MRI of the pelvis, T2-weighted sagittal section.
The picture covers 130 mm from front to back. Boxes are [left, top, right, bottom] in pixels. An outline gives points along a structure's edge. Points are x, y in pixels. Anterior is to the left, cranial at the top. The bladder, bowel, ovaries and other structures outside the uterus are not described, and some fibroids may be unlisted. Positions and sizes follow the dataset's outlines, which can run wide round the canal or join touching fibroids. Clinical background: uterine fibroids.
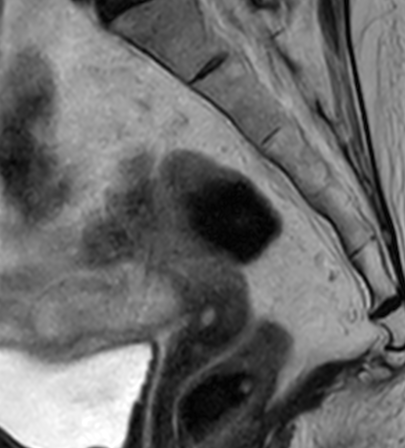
This image runs through the cervix and its canal but beside the endometrium.
The uterus is seen at outline 136,182 159,182 175,192 197,236 242,277 247,309 243,328 235,336 210,346 179,341 179,331 195,311 193,278 135,238 109,207 111,188.
Endocervical canal: box [201, 308, 213, 328].